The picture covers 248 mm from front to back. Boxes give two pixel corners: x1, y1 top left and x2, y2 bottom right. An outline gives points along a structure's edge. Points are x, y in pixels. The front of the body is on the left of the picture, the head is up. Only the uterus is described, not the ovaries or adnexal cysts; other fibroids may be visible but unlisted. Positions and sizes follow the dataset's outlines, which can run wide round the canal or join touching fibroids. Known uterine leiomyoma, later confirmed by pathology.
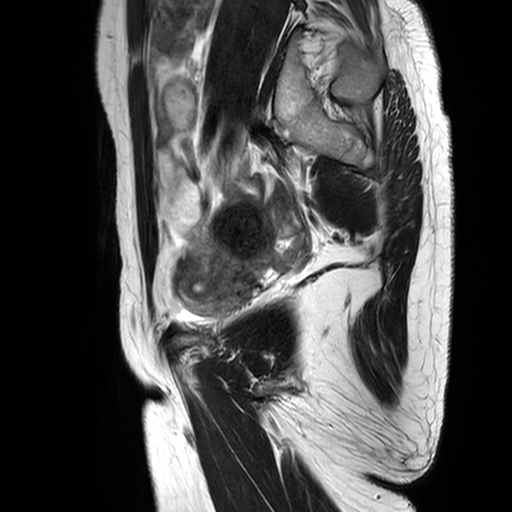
MRI of the female pelvis, sagittal T2 slice, whole slice.
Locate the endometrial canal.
Box x1=193 y1=283 x2=203 y2=292.
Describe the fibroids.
A 2.8 x 2.5 cm myoma is seen low in the posterior body, near the isthmus at (239, 230). This slice cuts it off-center. It is hypointense to the myometrium on T2.
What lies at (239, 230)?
Myoma.
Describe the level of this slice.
The plane lies through the edge of the endometrial canal.